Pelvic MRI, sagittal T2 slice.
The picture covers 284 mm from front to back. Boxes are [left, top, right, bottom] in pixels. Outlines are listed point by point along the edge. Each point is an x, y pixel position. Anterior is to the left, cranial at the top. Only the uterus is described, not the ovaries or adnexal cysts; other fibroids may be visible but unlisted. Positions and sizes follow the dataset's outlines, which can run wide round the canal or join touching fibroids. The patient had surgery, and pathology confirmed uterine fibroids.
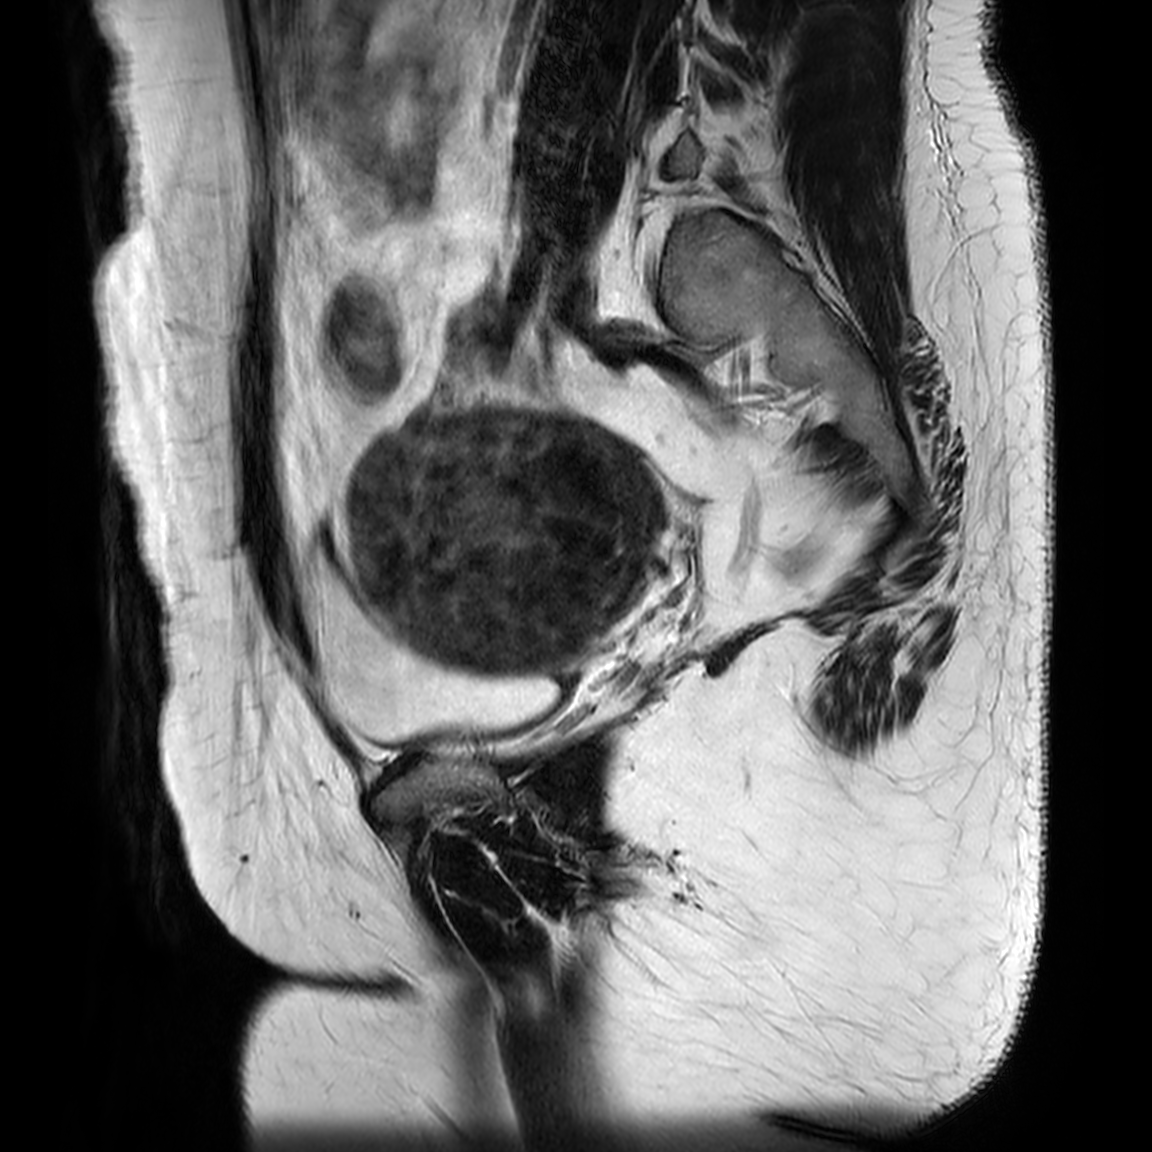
The plane lies through fibroid tissue at the edge of the uterus. An 80 x 66 mm fibroid is seen.
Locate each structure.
Fibroid: outline 534,410 598,422 651,474 671,519 660,566 617,627 547,667 453,666 397,637 366,593 352,553 353,470 379,434 404,422.